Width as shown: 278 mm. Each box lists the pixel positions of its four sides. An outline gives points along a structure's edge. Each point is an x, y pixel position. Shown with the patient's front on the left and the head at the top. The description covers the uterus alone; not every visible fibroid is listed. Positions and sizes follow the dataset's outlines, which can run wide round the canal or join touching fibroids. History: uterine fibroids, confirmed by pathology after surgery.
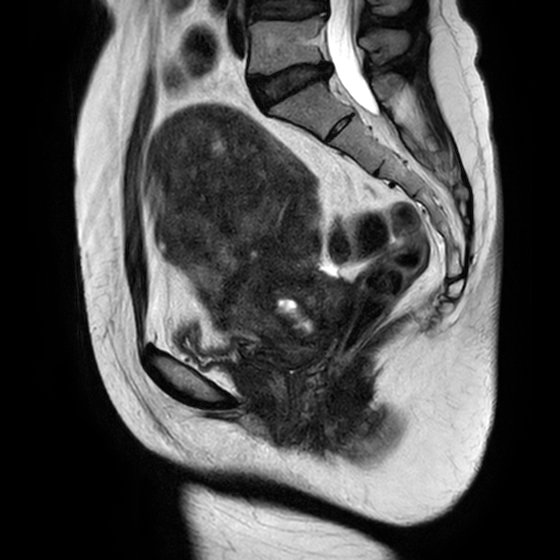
Pelvic MRI, T2-weighted sagittal section, full field of view.
This image runs through the endocervical canal and the edge of the endometrial canal. This slice shows at least three leiomyomas. Leiomyoma 1 at (206, 164): 58 x 48 mm, intramural, in the anterior body and fundus, T2 isointense to the myometrium. Leiomyoma 2 at (187, 236): 41 x 25 mm, intramural, in the anterior uterine body, reaching the serosa, T2 isointense to the myometrium. Leiomyoma 3 at (226, 322): 11 x 9 mm, intramural/subserosal, low in the anterior body, near the isthmus, T2 hypointense to the myometrium. This slice cuts leiomyoma 1 off-center. At least two nabothian cysts are seen, the largest 4 mm.